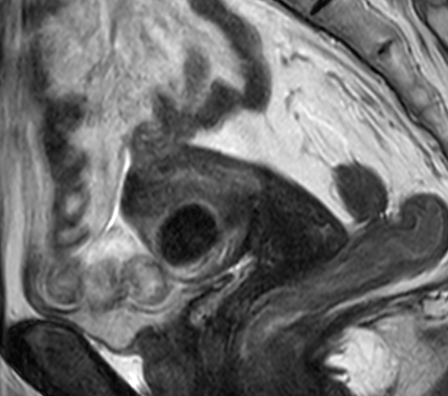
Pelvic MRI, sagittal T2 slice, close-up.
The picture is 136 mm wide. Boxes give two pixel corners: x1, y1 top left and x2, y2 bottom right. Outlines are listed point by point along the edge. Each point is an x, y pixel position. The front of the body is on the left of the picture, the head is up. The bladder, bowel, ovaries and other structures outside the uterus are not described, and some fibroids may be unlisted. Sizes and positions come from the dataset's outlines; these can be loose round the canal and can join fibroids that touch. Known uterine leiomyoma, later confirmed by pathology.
Findings: The slice passes through the myometrium beside the endometrial canal. There is a 22 x 17 mm fibroid. It is hypointense to the myometrium on T2.
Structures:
- Whole uterus: box x1=125 y1=145 x2=341 y2=279
- Fibroid: box x1=160 y1=203 x2=218 y2=266
Impression: Uterine fibroid, 22 x 17 mm in this plane.